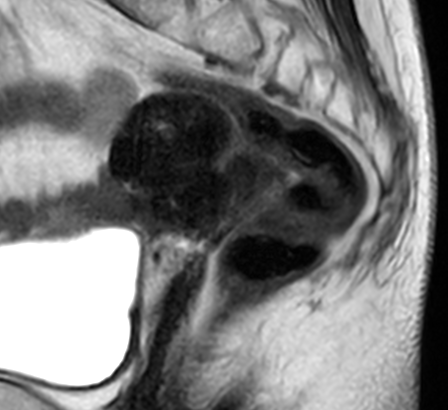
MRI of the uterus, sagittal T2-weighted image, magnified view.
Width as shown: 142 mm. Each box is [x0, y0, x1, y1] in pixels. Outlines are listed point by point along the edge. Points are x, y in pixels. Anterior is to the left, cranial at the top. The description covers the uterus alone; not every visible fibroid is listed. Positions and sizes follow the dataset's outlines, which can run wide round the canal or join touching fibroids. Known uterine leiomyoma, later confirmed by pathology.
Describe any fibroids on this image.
There is a 49 x 40 mm fibroid. It is hypointense to the myometrium on T2.
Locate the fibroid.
Box [113, 94, 254, 235].
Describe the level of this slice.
Level: through the lateral part of the uterus, away from the endometrium.